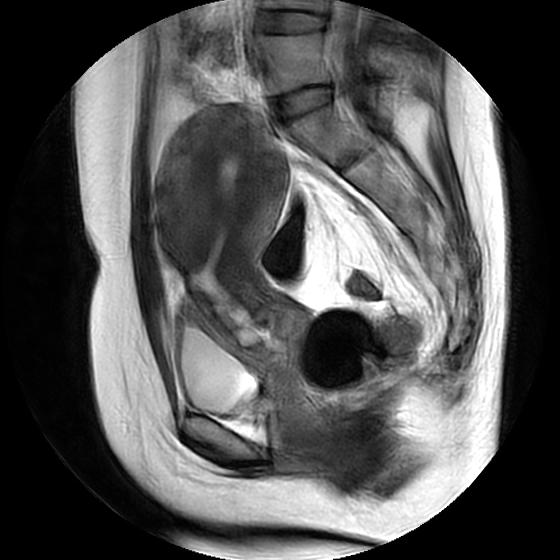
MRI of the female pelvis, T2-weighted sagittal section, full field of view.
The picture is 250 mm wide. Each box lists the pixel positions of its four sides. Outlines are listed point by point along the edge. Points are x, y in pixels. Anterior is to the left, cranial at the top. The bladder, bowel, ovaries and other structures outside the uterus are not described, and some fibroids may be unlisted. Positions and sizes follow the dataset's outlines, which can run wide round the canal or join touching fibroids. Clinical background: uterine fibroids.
The plane lies through the endometrial and endocervical canals. Endometrial thickness is about 8 mm here. There is a nabothian cyst of 1.2 cm.
On this image:
- Uterus with any fibroids: outline (227, 103) (260, 109) (287, 160) (283, 206) (257, 267) (282, 295) (305, 310) (306, 317) (284, 344) (287, 352) (272, 364) (254, 362) (210, 327) (184, 278) (162, 253) (153, 207) (154, 177) (167, 141) (194, 113) (209, 104)
- Endometrial and endocervical canal: outline (219, 229) (223, 230) (224, 239) (215, 269) (216, 280) (235, 298) (253, 321) (283, 341) (287, 352) (275, 352) (262, 346) (258, 343) (261, 338) (251, 329) (240, 328) (235, 331) (225, 326) (214, 312) (212, 297) (205, 291) (195, 289) (191, 284) (190, 276) (201, 271)
- Endometrium: outline (231, 157) (236, 164) (233, 178) (234, 195) (229, 202) (226, 202) (221, 194) (219, 173) (225, 161)
- Nabothian cyst: box left=235, top=329, right=260, bottom=346